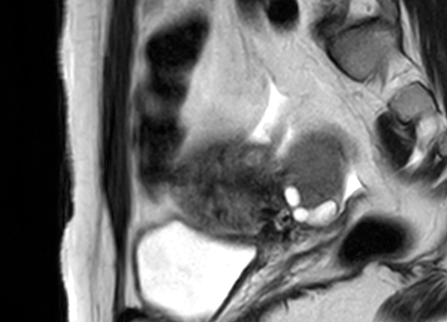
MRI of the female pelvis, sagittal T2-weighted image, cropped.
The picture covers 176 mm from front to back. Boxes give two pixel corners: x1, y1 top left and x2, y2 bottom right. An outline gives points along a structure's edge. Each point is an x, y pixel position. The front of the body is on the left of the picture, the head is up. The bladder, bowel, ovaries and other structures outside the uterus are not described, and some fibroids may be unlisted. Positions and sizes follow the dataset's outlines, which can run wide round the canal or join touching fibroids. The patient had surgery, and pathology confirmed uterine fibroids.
Level: through the lateral part of the uterus, away from the endometrium.
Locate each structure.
The uterus lies at outline 221,144 271,149 277,161 281,197 290,213 287,224 262,231 217,229 195,223 178,208 170,189 177,165 195,153.